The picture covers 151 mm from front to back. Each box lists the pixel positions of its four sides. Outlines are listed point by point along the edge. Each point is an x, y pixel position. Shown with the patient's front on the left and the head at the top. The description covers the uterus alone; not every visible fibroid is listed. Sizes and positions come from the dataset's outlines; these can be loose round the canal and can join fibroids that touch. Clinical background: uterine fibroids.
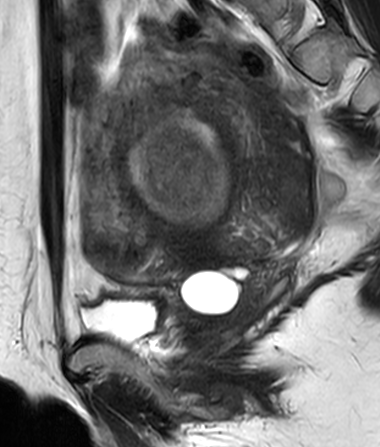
MRI of the female pelvis, sagittal T2-weighted image, magnified view.
The slice passes through the endometrial canal. Three fibroids are recorded on this image. Fibroid 1: 3.5 x 3.2 cm. Fibroid 2: 3.6 x 2.0 cm, intramural. Fibroid 3: 2.8 x 1.6 cm, intramural. This slice cuts fibroid 1 off-center. At least two nabothian cysts are seen, the largest 2.5 cm.
The uterus occupies box left=79, top=39, right=315, bottom=332.
The endometrial canal lies at outline (185, 119) (215, 131) (225, 156) (226, 203) (203, 224) (167, 221) (156, 214) (128, 174) (130, 152) (138, 141) (158, 125).
Fibroid 1 lies at box left=139, top=128, right=216, bottom=209.
Fibroid 2: box left=260, top=144, right=308, bottom=231.
Fibroid 3 occupies box left=85, top=231, right=153, bottom=271.
Nabothian cyst 1 is seen at box left=180, top=271, right=241, bottom=313.
Nabothian cyst 2 is seen at box left=222, top=269, right=247, bottom=277.